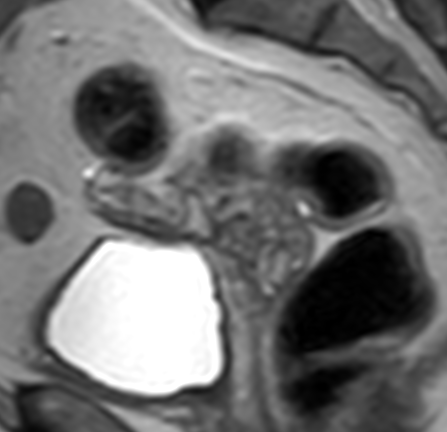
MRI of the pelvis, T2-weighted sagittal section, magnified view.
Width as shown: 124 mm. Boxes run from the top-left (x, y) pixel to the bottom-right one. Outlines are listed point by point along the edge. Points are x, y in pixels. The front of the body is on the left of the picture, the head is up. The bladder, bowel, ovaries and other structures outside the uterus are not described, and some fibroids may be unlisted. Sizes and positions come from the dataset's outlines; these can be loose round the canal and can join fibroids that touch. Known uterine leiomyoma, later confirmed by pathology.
Level: through the myometrium, with the endometrium out of plane.
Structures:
- Uterus: outline 184,167 265,181 308,229 305,257 254,310 243,308 229,263 212,243 105,223 91,198 97,173 173,175